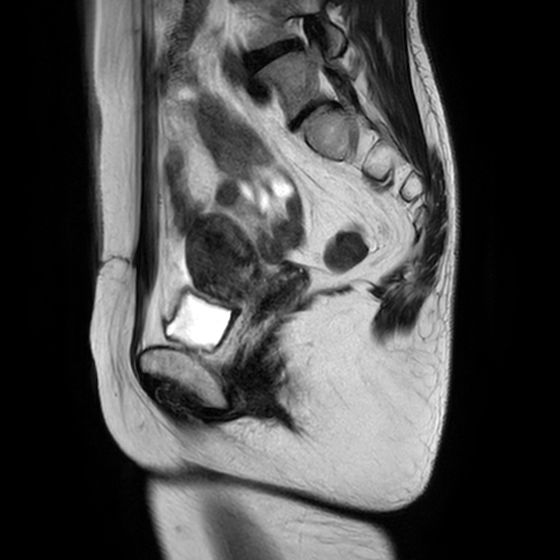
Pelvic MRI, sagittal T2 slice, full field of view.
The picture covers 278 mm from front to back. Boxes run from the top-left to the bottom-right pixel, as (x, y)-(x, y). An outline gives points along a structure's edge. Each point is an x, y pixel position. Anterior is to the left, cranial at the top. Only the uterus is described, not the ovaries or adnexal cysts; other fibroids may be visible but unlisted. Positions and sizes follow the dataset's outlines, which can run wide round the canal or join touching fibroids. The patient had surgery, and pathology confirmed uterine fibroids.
Findings: Level: through the lateral part of the uterus. Two fibroids are recorded on this image. Fibroid 1: 12 x 11 mm, intramural. Fibroid 2: 11 x 9 mm, intramural, T2 hypointense to the myometrium.
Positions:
- Whole uterus (part 1): outline (207, 214) (226, 215) (235, 220) (248, 235) (259, 256) (260, 281) (240, 298) (228, 300) (210, 295) (192, 281) (186, 237) (190, 228)
- Whole uterus (part 2): outline (296, 276) (299, 276) (299, 281) (284, 301) (268, 316) (256, 322) (254, 321) (253, 318) (264, 300) (266, 293) (275, 286)
- Fibroid 1: outline (246, 242) (252, 247) (252, 258) (248, 264) (239, 265) (234, 261) (232, 253) (239, 245)
- Fibroid 2: box (196, 271)-(215, 286)
Impression: Multiple uterine fibroids, the largest 12 x 11 mm in this plane.